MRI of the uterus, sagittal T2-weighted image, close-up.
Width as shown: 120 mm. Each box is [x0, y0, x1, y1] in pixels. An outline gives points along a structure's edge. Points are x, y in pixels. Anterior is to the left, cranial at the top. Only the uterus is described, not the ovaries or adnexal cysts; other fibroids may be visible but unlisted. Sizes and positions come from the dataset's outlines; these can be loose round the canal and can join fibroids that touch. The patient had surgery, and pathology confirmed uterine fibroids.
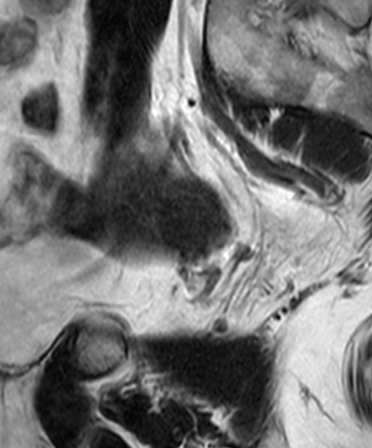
The slice passes through the lateral part of the uterus. A 2.1 x 1.9 cm intramural myoma is seen at (188, 219). It is hypointense to the myometrium on T2.